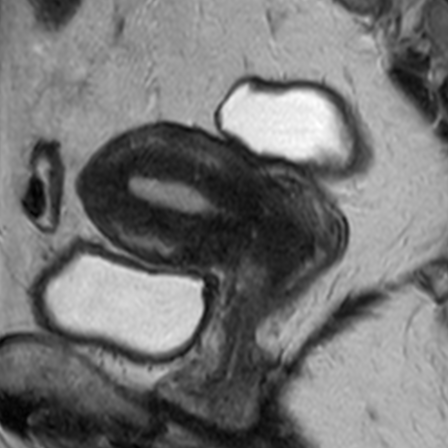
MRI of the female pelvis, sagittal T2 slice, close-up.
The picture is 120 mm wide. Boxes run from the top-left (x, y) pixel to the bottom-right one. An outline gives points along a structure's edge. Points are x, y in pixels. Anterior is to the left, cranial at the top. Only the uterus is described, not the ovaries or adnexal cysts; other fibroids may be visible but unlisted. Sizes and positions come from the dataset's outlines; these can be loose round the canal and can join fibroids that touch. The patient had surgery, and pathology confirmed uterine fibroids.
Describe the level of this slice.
This image runs through the body of the uterus and its endometrium.
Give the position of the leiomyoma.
Box (78, 164) to (124, 210).
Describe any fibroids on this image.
A leiomyoma in the fundus at (100, 186) measures 1.4 x 1.2 cm.
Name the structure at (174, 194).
Endometrium.